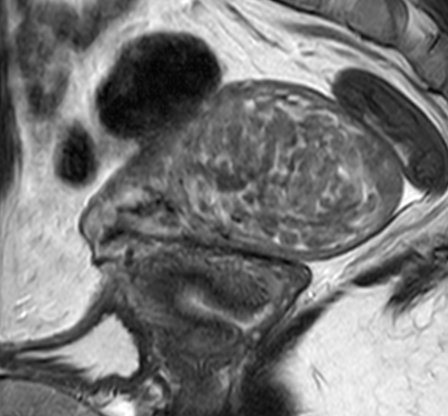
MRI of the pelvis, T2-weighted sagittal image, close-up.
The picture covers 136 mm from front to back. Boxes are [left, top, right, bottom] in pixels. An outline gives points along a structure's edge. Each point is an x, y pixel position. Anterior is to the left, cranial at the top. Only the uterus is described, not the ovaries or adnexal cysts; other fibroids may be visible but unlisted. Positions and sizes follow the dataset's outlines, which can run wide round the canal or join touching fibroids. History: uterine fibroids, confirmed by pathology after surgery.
Level: through the cervix and its canal but beside the endometrium. A fibroid measures 72 x 53 mm. It has heterogeneous T2 signal.